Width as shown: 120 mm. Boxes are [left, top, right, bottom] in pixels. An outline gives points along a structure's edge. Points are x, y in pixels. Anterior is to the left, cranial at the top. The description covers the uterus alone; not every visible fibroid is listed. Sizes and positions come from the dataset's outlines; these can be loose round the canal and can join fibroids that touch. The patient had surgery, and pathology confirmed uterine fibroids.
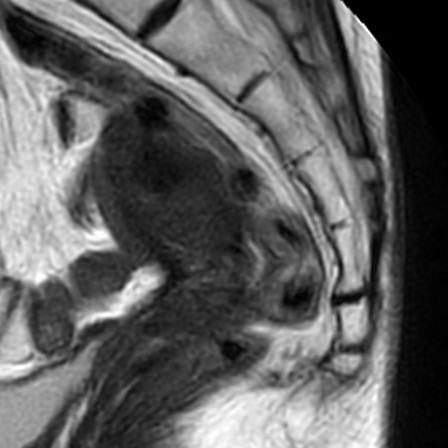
MRI of the female pelvis, sagittal T2-weighted image, magnified view.
The plane lies through the lateral part of the uterus.
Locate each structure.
The uterus occupies outline 130,112 195,137 224,177 249,247 249,275 212,327 145,325 167,270 129,222 100,157 109,122.